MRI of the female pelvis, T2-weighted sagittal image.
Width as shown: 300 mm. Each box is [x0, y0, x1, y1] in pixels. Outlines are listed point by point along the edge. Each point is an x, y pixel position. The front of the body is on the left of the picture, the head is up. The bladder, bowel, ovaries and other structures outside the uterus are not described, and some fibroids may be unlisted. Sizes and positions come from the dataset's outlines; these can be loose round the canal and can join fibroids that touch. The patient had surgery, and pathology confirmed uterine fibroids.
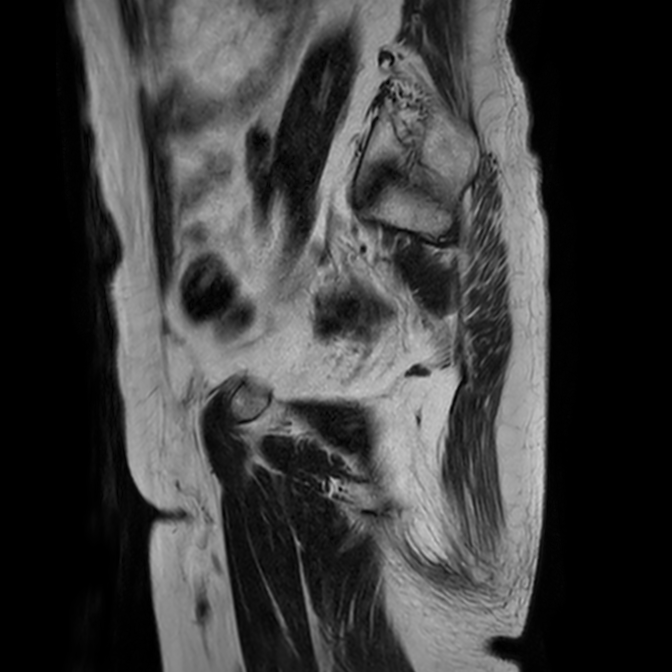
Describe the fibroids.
A myoma measures 37 x 28 mm. It is larger on neighboring slices.
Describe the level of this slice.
The slice passes through fibroid tissue at the edge of the uterus.
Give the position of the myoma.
Box [312, 290, 393, 342].